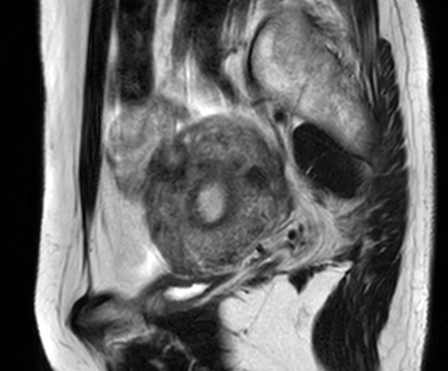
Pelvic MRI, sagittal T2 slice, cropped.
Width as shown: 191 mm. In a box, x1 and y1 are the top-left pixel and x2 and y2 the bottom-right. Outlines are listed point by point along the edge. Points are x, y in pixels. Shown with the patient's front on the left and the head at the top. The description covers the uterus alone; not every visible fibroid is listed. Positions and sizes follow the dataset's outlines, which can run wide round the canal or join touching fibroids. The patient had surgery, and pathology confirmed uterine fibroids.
The plane lies through the endometrial canal. At least two leiomyomas are seen. Leiomyoma 1 at (170, 159): 1.9 x 1.8 cm, intramural/subserosal, at the anterior fundus. Leiomyoma 2 at (259, 178): 1.1 x 0.8 cm, intramural, low in the posterior body, near the isthmus, T2 hypointense to the myometrium. Leiomyoma 1 lies mostly within the myometrium and has a subserosal part.